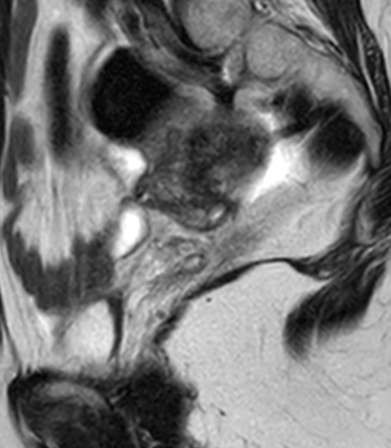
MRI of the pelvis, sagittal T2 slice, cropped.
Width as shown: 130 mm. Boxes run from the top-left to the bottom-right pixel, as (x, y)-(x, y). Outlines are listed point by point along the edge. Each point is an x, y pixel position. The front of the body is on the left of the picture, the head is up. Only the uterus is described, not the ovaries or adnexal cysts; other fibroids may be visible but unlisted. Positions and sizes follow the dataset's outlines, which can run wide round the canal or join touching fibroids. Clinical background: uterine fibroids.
The slice passes through the lateral part of the uterus, away from the endometrium.
Structures:
- Whole uterus: outline (230, 113) (269, 124) (274, 152) (226, 217) (188, 222) (140, 199) (161, 139) (180, 124)